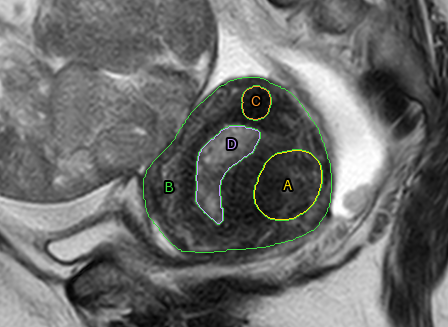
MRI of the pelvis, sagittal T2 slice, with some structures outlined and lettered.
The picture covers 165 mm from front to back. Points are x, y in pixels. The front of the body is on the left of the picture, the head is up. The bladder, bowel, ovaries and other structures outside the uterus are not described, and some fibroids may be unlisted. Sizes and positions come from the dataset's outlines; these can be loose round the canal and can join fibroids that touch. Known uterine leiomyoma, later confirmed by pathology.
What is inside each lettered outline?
A: fibroid 1
B: myometrium
C: fibroid 2
D: endometrial canal
This image runs through the endometrial canal. At least two fibroids are seen. Fibroid 1 at (288, 185): 29 x 23 mm, in the posterior body just below the fundus, heterogeneous T2 signal. Fibroid 2 at (257, 100): 13 x 12 mm, at the anterior fundus, T2 hypointense to the myometrium. This slice cuts fibroid 1 off-center. Endometrial thickness is about 11 mm here.